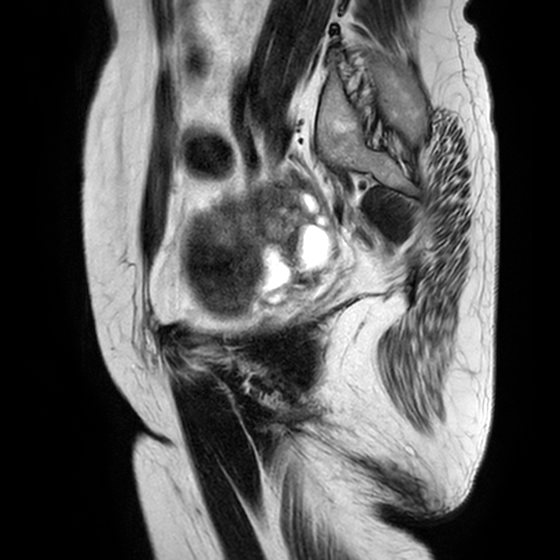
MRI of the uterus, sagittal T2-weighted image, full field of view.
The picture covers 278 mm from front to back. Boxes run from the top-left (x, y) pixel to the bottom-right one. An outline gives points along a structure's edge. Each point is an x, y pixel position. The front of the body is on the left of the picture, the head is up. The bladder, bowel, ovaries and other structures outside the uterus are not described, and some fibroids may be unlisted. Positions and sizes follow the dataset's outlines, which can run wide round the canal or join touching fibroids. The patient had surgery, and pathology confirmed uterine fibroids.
Level: through the lateral part of the uterus.
Positions:
- Uterus: box (182, 211) to (264, 317)